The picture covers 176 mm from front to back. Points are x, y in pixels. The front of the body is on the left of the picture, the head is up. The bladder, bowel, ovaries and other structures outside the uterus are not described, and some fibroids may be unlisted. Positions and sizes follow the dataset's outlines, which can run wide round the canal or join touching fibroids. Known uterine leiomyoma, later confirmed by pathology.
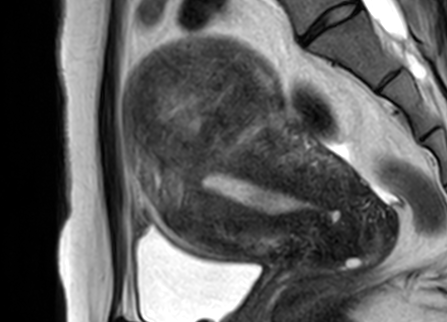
MRI of the uterus, T2-weighted sagittal section, cropped.
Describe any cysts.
At least two nabothian cysts are seen, the largest 6 mm.
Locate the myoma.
(192, 98).
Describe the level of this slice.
Level: through the endometrial canal.
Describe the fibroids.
A 6.3 x 5.0 cm myoma is seen in the posterior body and fundus. It is T2 isointense to the myometrium.
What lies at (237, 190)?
Endometrium.